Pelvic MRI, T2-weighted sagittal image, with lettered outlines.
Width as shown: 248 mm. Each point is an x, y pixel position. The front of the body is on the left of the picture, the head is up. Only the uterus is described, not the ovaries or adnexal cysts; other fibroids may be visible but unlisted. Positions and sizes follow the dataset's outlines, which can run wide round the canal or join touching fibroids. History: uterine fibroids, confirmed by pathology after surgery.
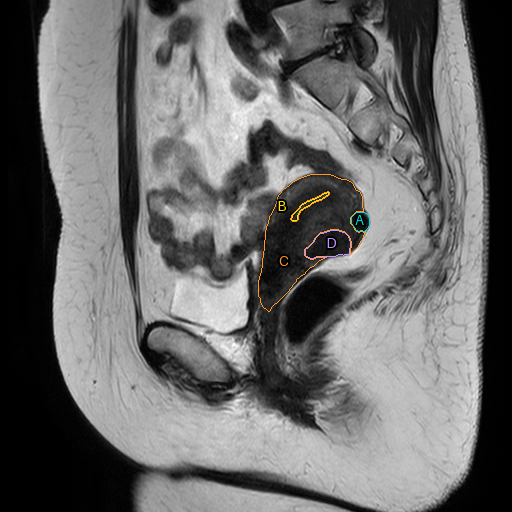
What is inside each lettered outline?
A: fibroid 2
B: endometrium
C: myometrium
D: fibroid 1
The plane lies through the endometrial canal. At least two fibroids are seen. Fibroid 1 at (332, 243): 23 x 15 mm, in the posterior body just above the isthmus. Fibroid 2 at (360, 220): 10 x 10 mm, intramural/subserosal, in the posterior fundus. Both are hypointense to the myometrium on T2.